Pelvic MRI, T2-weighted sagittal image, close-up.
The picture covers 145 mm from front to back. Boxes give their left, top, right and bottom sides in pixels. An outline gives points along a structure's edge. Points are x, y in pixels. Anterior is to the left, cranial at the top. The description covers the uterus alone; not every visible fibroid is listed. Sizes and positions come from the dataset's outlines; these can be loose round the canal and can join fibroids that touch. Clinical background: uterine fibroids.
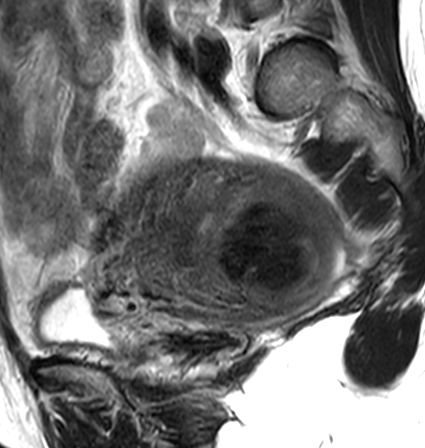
The plane lies through the lateral part of the uterus. An intramural fibroid measures 32 x 29 mm. It is larger on neighboring slices. It is T2 hypointense to the myometrium.